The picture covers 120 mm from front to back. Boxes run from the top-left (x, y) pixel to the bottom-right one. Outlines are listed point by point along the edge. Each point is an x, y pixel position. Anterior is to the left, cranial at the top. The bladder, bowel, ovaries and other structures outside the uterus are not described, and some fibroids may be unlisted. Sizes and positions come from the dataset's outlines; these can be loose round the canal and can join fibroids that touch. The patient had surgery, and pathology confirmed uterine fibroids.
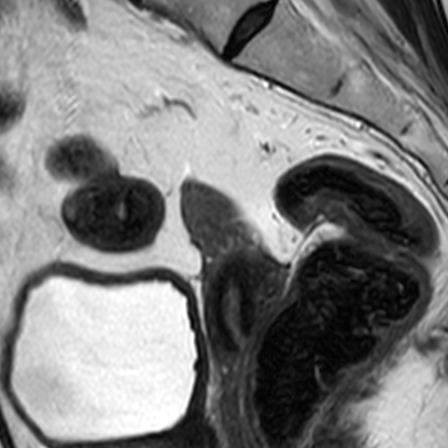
MRI of the female pelvis, T2-weighted sagittal image, magnified view.
Level: through the endocervical canal, with the endometrium out of plane.
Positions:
- Whole uterus: box (181, 179) to (272, 353)
- Endocervical canal: box (224, 278) to (245, 351)